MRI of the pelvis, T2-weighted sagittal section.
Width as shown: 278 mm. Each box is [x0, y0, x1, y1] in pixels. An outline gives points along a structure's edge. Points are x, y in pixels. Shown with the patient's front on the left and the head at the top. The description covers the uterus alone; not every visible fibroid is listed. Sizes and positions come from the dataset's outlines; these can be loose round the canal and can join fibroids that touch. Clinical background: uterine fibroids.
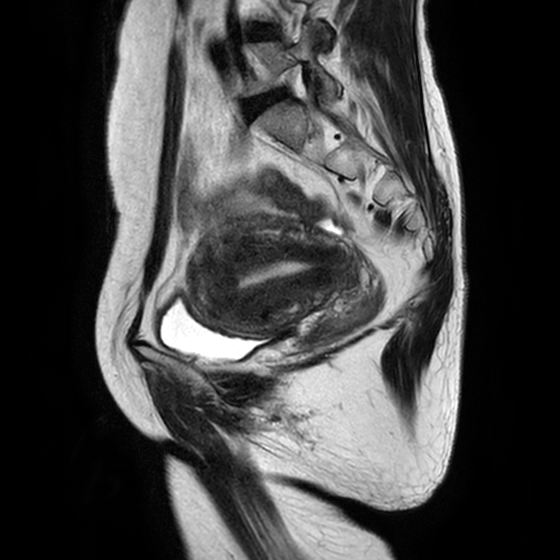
This image runs through the endometrial canal. The endometrium is about 7 mm thick on this image.
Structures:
- Uterus with any fibroids: outline 255,216 294,218 339,238 365,258 369,280 336,293 265,336 244,336 204,323 188,296 190,257 216,229
- Endometrial canal: outline 283,262 306,262 311,266 289,274 272,275 251,285 239,287 238,279 235,275 244,274 269,264